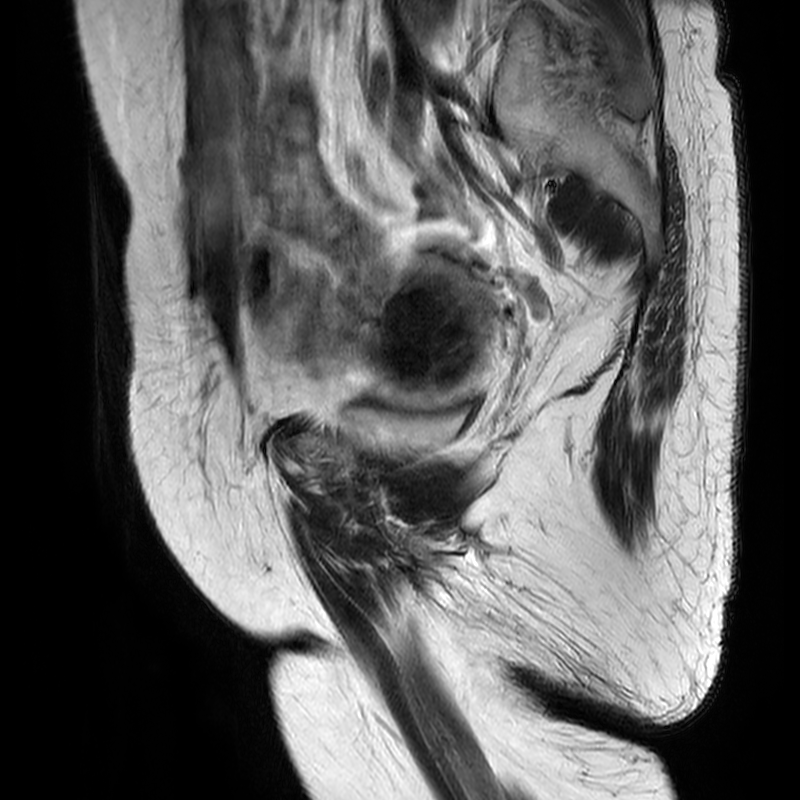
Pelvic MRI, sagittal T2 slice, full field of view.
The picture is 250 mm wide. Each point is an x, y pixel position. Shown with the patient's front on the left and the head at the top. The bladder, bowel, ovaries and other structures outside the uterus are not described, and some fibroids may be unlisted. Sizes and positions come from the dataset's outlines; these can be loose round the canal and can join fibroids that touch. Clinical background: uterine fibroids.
This image runs through the lateral part of the uterus, away from the endometrium. A leiomyoma measures 3.8 x 3.1 cm. This slice cuts it off-center. On T2 it is hypointense relative to the myometrium.
Myometrium: (482, 318).
The leiomyoma is seen at (422, 340).